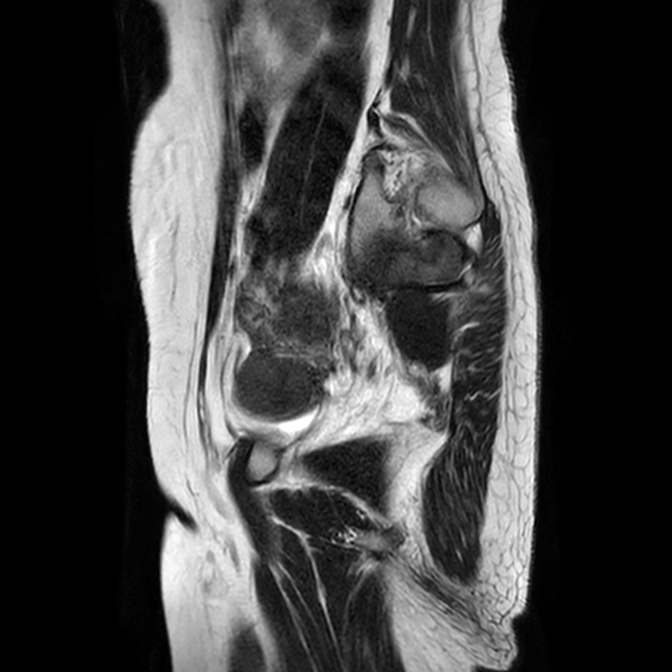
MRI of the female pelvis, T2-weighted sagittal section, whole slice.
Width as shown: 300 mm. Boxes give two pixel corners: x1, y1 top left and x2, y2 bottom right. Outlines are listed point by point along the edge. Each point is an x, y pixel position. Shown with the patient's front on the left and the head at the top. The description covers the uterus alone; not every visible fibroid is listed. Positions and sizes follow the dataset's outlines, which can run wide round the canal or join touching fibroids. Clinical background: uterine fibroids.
The slice passes through the lateral part of the uterus. A myoma measures 4.2 x 2.9 cm. It is T2 hypointense to the myometrium.
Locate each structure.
The uterus occupies outline 257,270 276,273 293,287 318,294 333,308 334,344 322,377 323,395 297,414 251,414 234,401 237,377 251,352 250,338 235,316 235,300 242,283.
The myoma lies at outline 261,358 309,363 322,374 323,395 297,414 251,414 234,401 233,389 237,377.